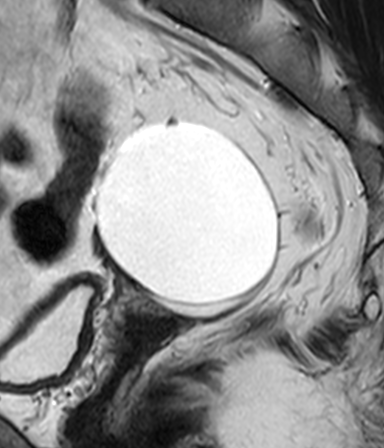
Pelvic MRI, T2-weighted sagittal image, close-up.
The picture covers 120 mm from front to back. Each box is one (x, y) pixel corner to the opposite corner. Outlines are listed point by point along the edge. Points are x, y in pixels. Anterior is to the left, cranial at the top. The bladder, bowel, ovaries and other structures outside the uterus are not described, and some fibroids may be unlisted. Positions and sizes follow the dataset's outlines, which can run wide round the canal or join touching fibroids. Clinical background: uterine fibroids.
This image runs through the cervix.
Structures:
- Cervix: box (126, 315) to (171, 346)